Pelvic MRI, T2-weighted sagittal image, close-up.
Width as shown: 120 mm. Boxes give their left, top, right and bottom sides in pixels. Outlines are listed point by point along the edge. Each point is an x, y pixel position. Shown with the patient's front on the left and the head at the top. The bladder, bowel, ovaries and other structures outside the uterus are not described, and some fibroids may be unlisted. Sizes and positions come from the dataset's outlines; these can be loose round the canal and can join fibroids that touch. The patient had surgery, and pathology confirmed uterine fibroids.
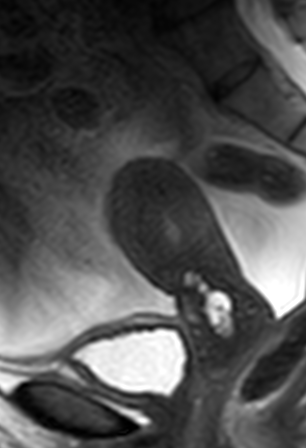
The plane lies through the endometrial canal.
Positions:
- Uterus with any fibroids: outline (140, 154) (171, 160) (190, 175) (208, 198) (242, 277) (273, 309) (252, 342) (227, 361) (194, 359) (177, 301) (135, 273) (112, 238) (104, 196) (117, 167)
- Endometrial and endocervical canal: outline (186, 271) (200, 275) (211, 290) (221, 290) (229, 296) (231, 309) (227, 315) (232, 319) (232, 334) (231, 336) (223, 336) (209, 324) (209, 313) (202, 309) (206, 303) (206, 296) (200, 294) (194, 284) (185, 282) (185, 273)
- Endometrial canal: box left=161, top=213, right=179, bottom=243